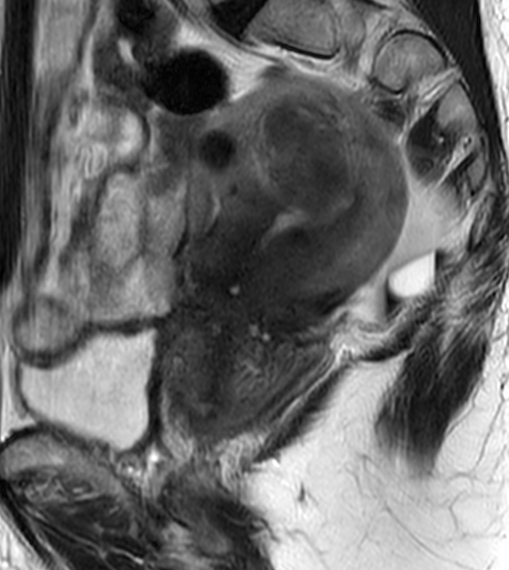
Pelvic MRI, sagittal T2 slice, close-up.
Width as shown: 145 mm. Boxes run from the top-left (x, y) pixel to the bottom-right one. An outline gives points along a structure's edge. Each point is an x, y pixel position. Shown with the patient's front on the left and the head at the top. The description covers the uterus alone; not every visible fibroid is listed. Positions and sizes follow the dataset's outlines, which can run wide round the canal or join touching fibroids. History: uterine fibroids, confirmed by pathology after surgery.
Findings: The slice passes through the endometrial canal. At least three fibroids are seen. Fibroid 1 at (310, 159): 38 x 29 mm, submucosal. Fibroid 2 at (217, 150): 13 x 12 mm, T2 hypointense to the myometrium. Fibroid 3 at (298, 237): 8 x 6 mm, submucosal.
Impression: Uterine fibroids; the largest on this image measures 38 x 29 mm.